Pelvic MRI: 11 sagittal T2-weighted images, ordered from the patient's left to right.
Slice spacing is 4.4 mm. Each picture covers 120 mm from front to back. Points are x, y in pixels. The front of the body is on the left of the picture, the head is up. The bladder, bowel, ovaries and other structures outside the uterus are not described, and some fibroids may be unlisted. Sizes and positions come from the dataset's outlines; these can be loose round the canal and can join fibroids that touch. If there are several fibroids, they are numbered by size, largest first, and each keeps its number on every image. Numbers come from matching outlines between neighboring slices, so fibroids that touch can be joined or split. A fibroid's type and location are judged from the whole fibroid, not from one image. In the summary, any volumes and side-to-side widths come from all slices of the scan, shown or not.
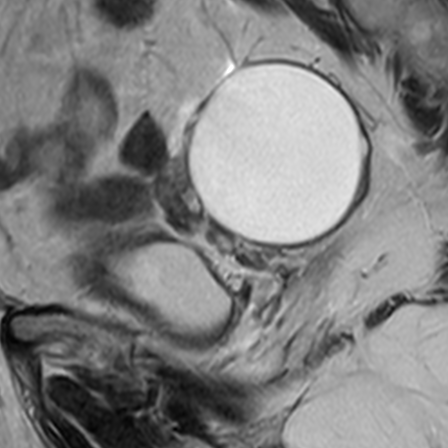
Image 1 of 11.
Level: through the left lateral part of the uterus. Points: myometrium (177, 199).
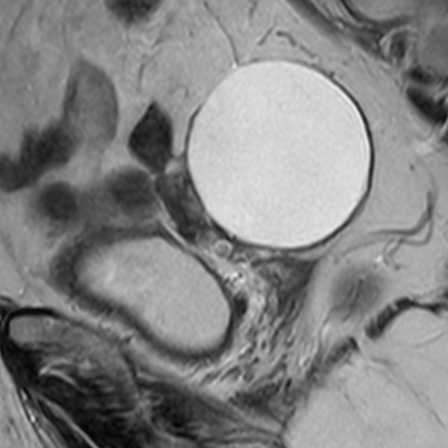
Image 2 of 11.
The plane lies through the left lateral part of the uterus. Points: myometrium (181, 203).
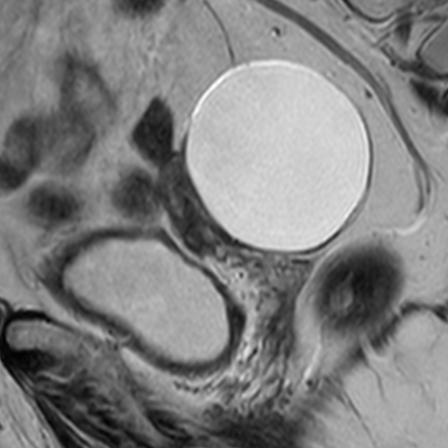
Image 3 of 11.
Level: through the left lateral part of the uterus. Points: myometrium (188, 217).
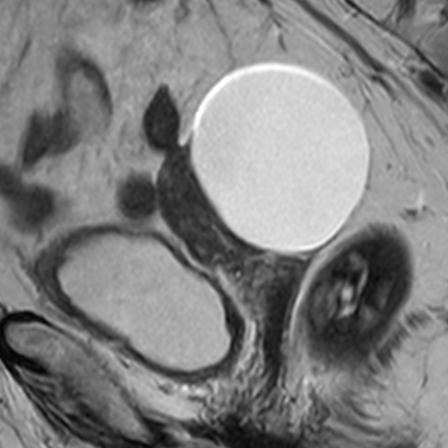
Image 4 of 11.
Level: through the myometrium, with the endometrium out of plane. Points: myometrium (179, 201).
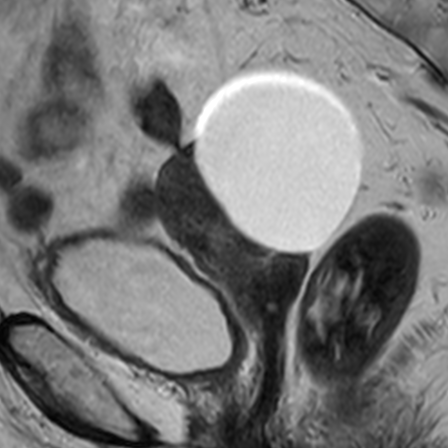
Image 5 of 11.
Level: through the myometrium beside the endometrial canal. A 4 mm nabothian cyst is seen. Points: myometrium (185, 208), nabothian cyst (271, 306).
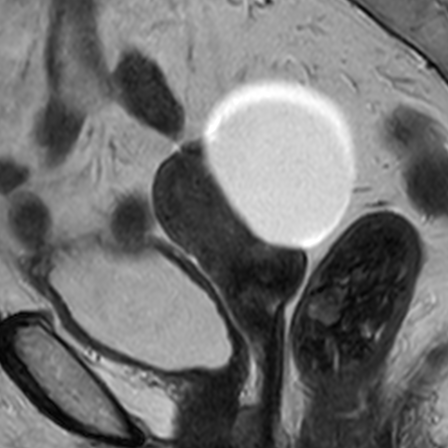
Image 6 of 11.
Level: through the endocervical canal and the edge of the endometrial canal. Points: myometrium (203, 223), endocervical canal (268, 300), endometrial canal (177, 186).
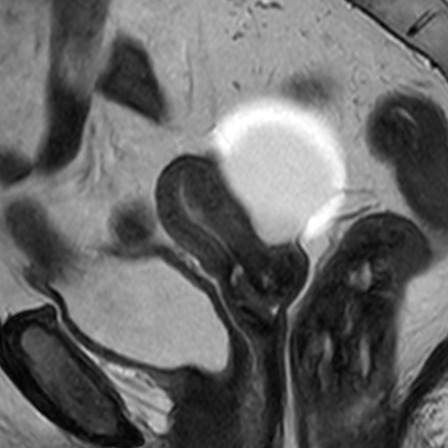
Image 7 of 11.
Level: along the endocervical canal and up the endometrial canal. At least one fibroid is seen. Fibroid 1: 6 x 4 mm. At least two nabothian cysts are seen, the largest 7 mm. Points: myometrium (206, 192), endocervical canal (261, 302), endometrial canal (181, 179), fibroid 1 (252, 259), nabothian cyst (237, 270), nabothian cyst (273, 309).
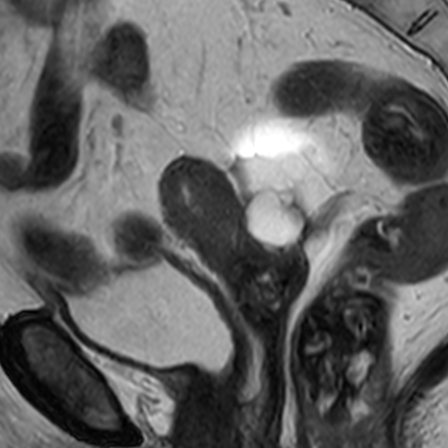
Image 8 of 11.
The slice passes through the myometrium, at the margin of the endometrial canal. At least one fibroid is seen. Fibroid 2: 3 x 3 mm. Points: myometrium (212, 224), endometrial canal (185, 190), fibroid 2 (199, 172).
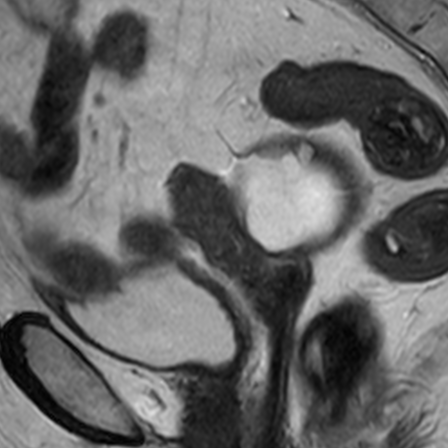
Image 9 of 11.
The plane lies through the myometrium, with the endometrium out of plane. Points: myometrium (203, 212).
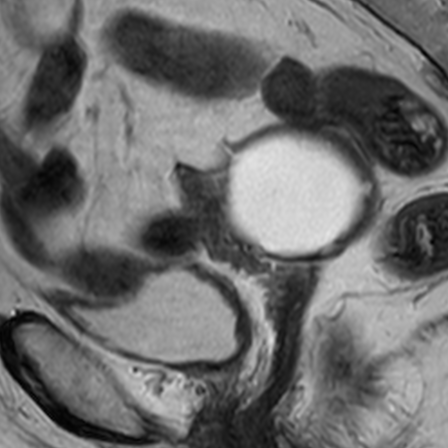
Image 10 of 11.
The slice passes through the right lateral part of the uterus, away from the endometrium. Points: myometrium (206, 208).
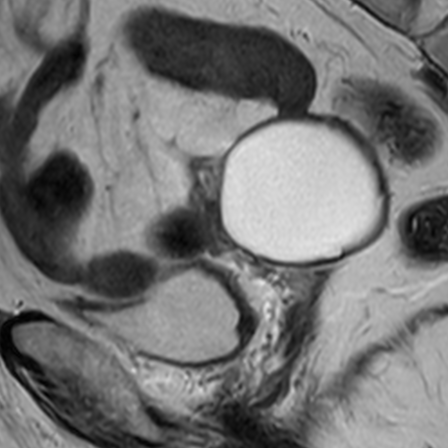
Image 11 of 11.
The plane lies through the right lateral part of the uterus. Points: myometrium (205, 194).
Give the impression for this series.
With any fibroids the uterus measures about 53 x 27 x 48 mm (two sagittal diameters x width) and 20 mL. There are at least two fibroids. Fibroid 1, the largest (image 7): 6 x 4 mm. Fibroid 2 (image 8): 3 x 3 mm. Nabothian cysts are present, up to 7 mm.